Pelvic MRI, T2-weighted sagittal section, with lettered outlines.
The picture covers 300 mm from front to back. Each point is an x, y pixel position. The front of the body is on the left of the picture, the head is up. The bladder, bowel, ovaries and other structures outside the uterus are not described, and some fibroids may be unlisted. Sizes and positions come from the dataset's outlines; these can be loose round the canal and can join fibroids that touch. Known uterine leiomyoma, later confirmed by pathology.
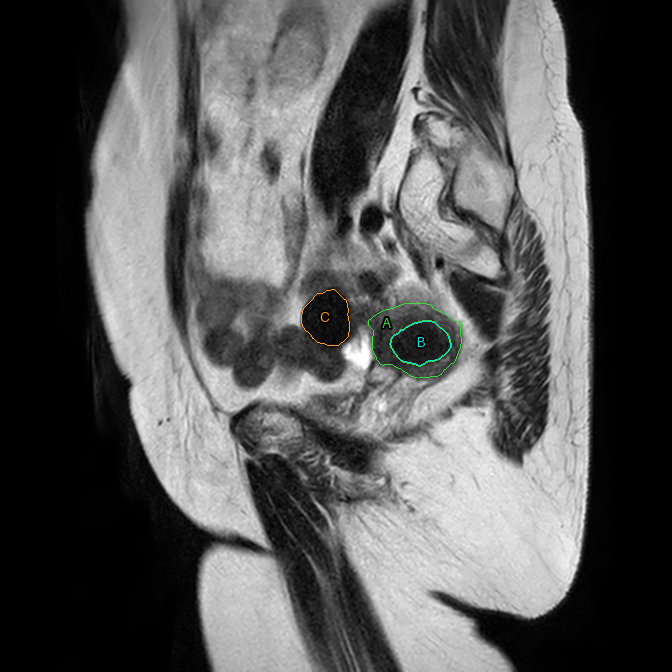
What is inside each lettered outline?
A: myometrium
B: myoma 2
C: myoma 1
The slice passes through the lateral part of the uterus, away from the endometrium. At least two myomas are seen. Myoma 1 at (325, 317): 26 x 22 mm. Myoma 2 at (421, 342): 27 x 20 mm, intramural. Both are T2 hypointense to the myometrium.